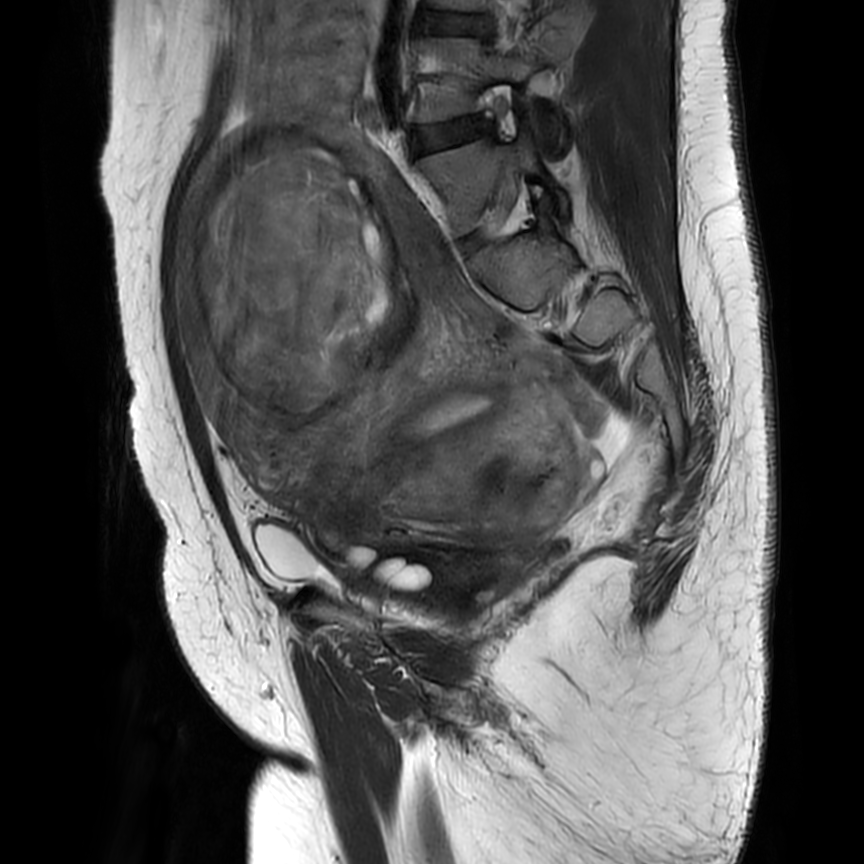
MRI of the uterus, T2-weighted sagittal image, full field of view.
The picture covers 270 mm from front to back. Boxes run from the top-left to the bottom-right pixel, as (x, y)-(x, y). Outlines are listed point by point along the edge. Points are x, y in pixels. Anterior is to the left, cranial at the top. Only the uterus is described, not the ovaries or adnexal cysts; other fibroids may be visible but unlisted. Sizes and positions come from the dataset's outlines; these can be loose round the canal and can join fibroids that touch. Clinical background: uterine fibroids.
The slice passes through the endometrial canal. Two fibroids are recorded on this image. Fibroid 1 at (303, 291): 91 x 67 mm, intramural. Fibroid 2 at (509, 482): 26 x 18 mm, in the posterior body, T2 hypointense to the myometrium. Endometrial thickness is about 6 mm here. There are nabothian cysts, up to 18 mm.